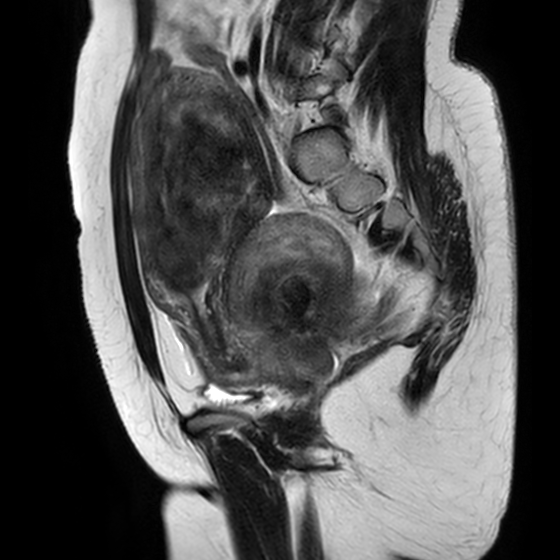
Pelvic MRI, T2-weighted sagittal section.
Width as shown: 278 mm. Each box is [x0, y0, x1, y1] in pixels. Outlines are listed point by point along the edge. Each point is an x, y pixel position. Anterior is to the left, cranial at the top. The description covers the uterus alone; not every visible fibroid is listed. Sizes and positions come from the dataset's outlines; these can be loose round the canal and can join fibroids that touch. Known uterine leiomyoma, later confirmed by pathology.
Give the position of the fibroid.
Box [157, 94, 270, 287].
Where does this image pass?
Level: through the endometrial canal.
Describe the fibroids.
A fibroid in the posterior body measures 96 x 57 mm.